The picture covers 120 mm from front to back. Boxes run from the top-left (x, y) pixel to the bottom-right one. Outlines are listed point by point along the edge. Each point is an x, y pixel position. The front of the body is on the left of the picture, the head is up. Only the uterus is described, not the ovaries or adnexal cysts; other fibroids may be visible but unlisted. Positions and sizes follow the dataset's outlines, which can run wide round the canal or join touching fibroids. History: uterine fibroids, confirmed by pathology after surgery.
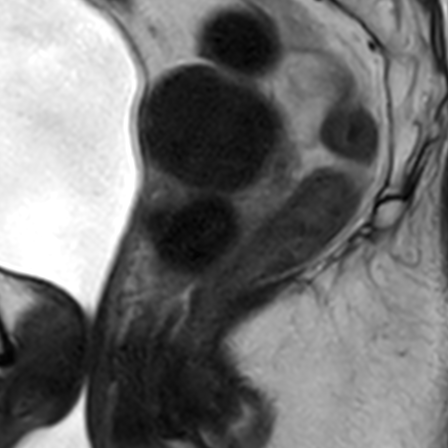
MRI of the pelvis, T2-weighted sagittal section, magnified view.
The plane lies through the myometrium beside the endometrial canal. This slice shows at least two fibroids. Fibroid 1: 37 x 33 mm, intramural/subserosal. Fibroid 2: 24 x 22 mm, intramural. Both are hypointense to the myometrium on T2.
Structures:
- Whole uterus: box (114, 62) to (302, 309)
- Fibroid 1: box (149, 68) to (280, 190)
- Fibroid 2: box (149, 198) to (238, 275)